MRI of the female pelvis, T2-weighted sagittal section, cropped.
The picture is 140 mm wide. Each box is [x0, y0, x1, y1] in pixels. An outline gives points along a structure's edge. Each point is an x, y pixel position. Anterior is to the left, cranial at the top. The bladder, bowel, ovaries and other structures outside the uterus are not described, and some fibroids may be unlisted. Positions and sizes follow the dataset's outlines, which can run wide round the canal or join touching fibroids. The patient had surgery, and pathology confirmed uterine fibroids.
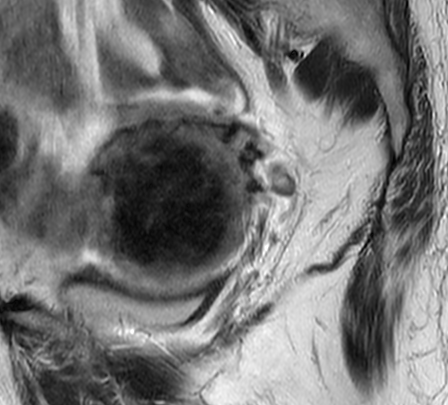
This image runs through the lateral part of the uterus, away from the endometrium. A fibroid measures 43 x 42 mm. It is T2 hypointense to the myometrium.